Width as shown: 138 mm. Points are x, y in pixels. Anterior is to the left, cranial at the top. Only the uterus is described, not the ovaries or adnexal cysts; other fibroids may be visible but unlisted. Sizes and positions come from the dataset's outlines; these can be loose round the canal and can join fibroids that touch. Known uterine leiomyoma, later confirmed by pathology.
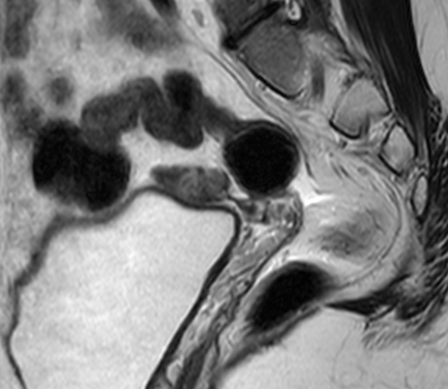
MRI of the uterus, sagittal T2 slice, magnified view.
The slice passes through the lateral part of the uterus, away from the endometrium.
The myometrium is seen at (197, 184).